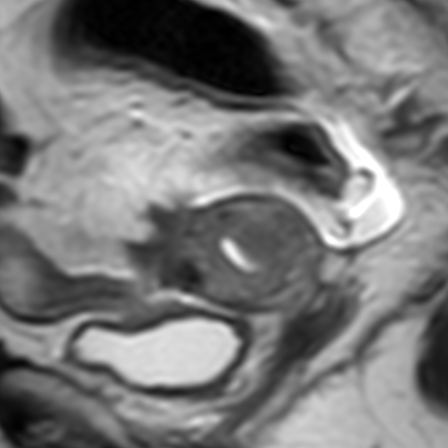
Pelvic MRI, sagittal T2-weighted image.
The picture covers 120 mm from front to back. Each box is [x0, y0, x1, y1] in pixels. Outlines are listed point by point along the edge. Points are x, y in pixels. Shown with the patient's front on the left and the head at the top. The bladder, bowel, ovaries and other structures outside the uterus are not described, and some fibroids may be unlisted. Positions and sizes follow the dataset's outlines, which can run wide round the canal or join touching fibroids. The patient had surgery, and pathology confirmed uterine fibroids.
Findings: The plane lies through the uterine canal. This slice shows at least two leiomyomas. Leiomyoma 1: 8 x 6 mm. Leiomyoma 2: 3 x 2 mm.
Positions:
- Uterus: outline 237,192 297,204 313,223 322,240 319,285 302,308 226,305 159,283 178,221
- Uterine canal: outline 223,237 232,240 237,252 254,263 257,268 254,271 246,271 240,266 232,263 221,252 221,240
- Leiomyoma 1: box [180, 262, 202, 286]
- Leiomyoma 2: box [220, 211, 230, 219]
Impression: Uterine leiomyomas; the largest on this image measures 8 x 6 mm.